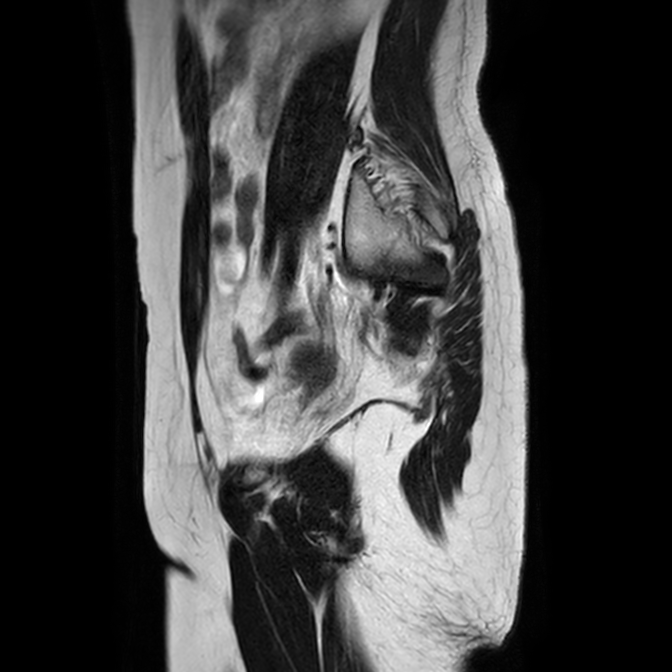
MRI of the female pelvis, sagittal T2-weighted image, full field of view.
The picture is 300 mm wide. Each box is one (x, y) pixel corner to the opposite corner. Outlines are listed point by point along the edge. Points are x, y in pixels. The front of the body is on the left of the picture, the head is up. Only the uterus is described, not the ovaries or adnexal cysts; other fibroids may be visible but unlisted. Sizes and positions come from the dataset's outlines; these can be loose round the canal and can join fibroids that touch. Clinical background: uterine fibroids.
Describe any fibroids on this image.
A 19 x 16 mm fibroid is seen at (312, 363). This slice cuts it off-center. It is about isointense to the myometrium on T2.
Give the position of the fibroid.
Box (292, 346) to (330, 383).
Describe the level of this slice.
The plane lies through the lateral part of the uterus.